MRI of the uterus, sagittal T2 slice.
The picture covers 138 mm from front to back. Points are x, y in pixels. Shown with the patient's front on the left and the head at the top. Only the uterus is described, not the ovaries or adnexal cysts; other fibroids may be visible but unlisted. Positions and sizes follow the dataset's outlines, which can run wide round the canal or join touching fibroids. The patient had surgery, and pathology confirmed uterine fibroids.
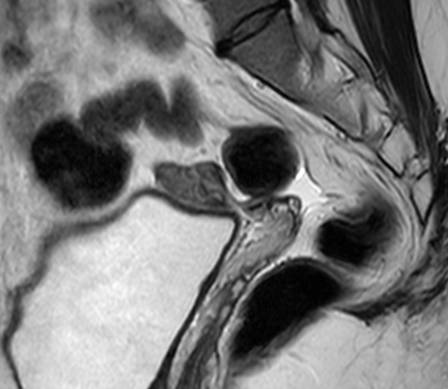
Level: through the lateral part of the uterus, away from the endometrium.
Myometrium: (205, 184).